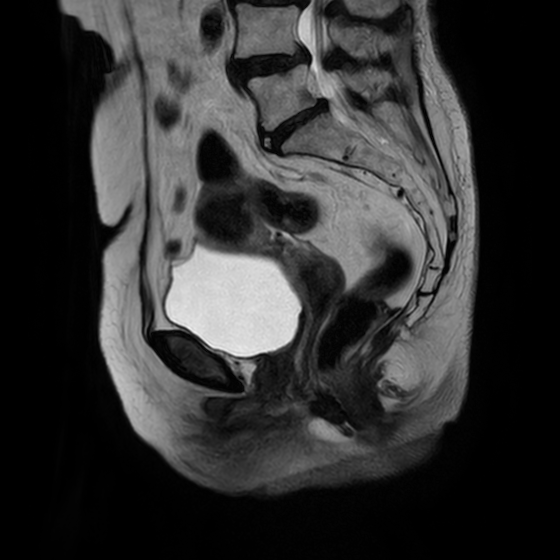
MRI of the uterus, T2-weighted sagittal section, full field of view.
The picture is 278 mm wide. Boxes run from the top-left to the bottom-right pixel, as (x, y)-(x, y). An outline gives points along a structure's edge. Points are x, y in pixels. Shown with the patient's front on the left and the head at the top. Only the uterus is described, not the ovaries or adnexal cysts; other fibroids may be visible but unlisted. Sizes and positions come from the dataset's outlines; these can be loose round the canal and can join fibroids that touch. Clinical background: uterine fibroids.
The slice passes through the myometrium, with the endometrium out of plane. An intramural/subserosal fibroid measures 3.0 x 2.6 cm. It bulges the serosal contour. On T2 it is hypointense relative to the myometrium.
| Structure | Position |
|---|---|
| uterus | outline (207, 183) (240, 186) (260, 221) (269, 230) (276, 231) (293, 244) (328, 259) (336, 266) (337, 287) (319, 310) (313, 307) (303, 278) (284, 262) (256, 247) (223, 246) (195, 229) (193, 207) (202, 186) |
| fibroid | box (196, 194)-(253, 242) |